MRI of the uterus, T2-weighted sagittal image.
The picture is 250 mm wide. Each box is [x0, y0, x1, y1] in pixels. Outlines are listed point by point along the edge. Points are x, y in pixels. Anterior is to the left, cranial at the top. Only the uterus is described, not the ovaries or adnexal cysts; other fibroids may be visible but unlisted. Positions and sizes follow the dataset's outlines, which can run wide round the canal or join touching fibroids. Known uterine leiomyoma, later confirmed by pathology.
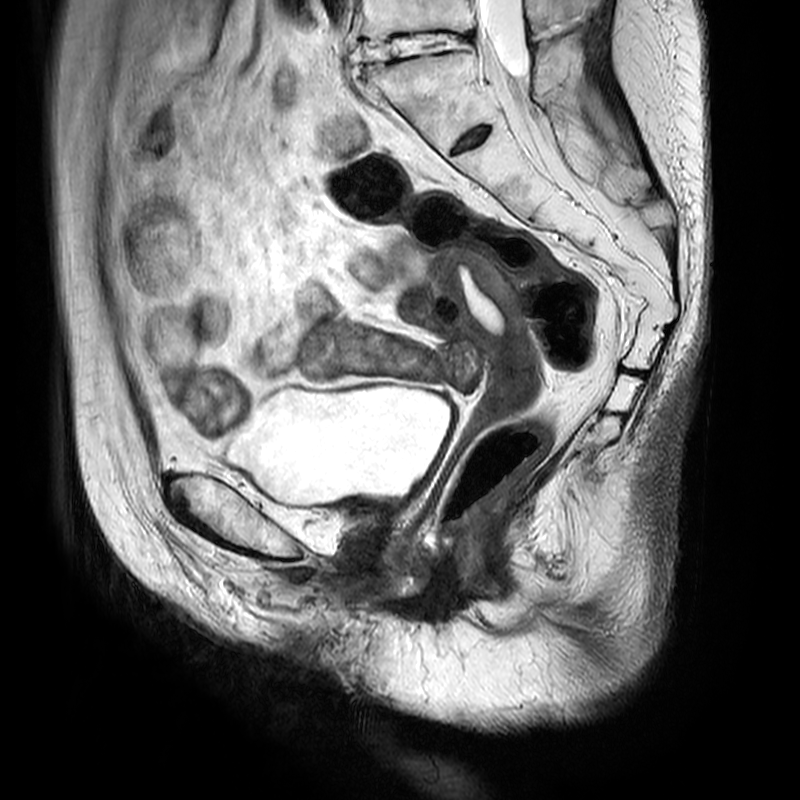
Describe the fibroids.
A 9 x 6 mm intramural/subserosal leiomyoma is seen in the anterior uterine body at (447, 310). It lies mostly within the myometrium and has a subserosal part.
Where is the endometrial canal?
Outline 459,265 468,270 480,290 501,312 504,319 501,333 488,329 466,303 462,292.
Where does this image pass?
The slice passes through the body of the uterus and its endometrium.
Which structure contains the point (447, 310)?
Leiomyoma.